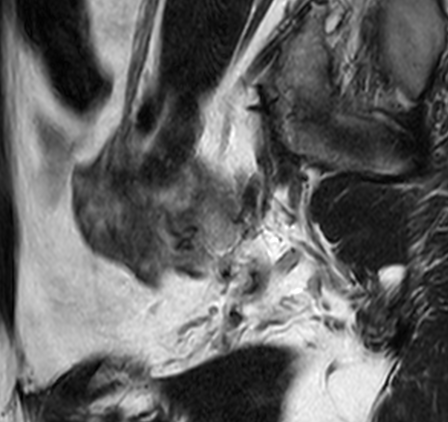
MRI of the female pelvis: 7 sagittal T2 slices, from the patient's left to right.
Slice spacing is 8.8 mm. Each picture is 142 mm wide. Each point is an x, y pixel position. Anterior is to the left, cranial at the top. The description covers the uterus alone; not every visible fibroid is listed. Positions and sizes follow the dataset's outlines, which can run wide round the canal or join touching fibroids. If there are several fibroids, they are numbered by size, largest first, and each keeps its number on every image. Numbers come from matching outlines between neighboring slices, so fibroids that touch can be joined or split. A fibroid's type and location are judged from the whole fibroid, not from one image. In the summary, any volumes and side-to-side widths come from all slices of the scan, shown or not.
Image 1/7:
The plane lies through the left lateral part of the uterus, away from the endometrium.
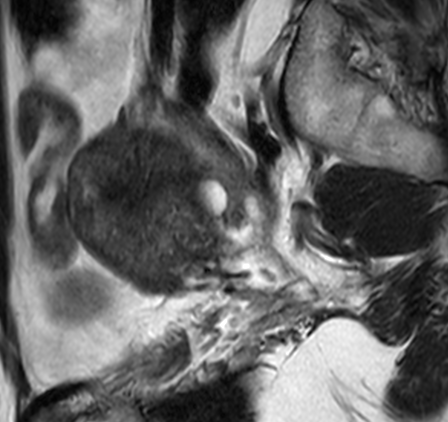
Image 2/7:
Level: through the left lateral part of the uterus, away from the endometrium.
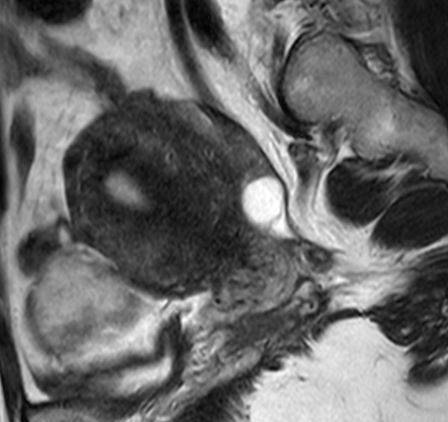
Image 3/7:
The slice passes through the body of the uterus and its endometrium. Two myomas are recorded on this image. Myoma 2 at (164, 260): 2.0 x 1.4 cm, intramural, in the anterior body. Myoma 3 at (71, 163): 8 x 6 mm, intramural/subserosal, at the fundus. Myoma 2 lies 9 mm from the endometrium.
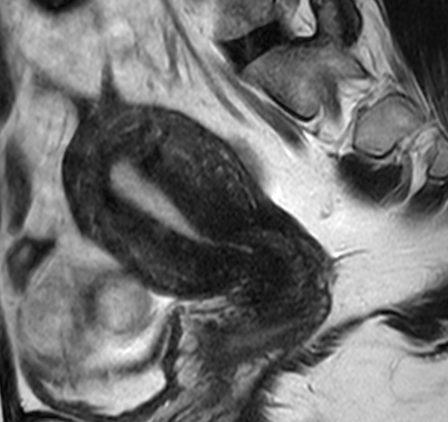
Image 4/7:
Level: through the endometrial canal. Endometrial thickness is about 8 mm here.
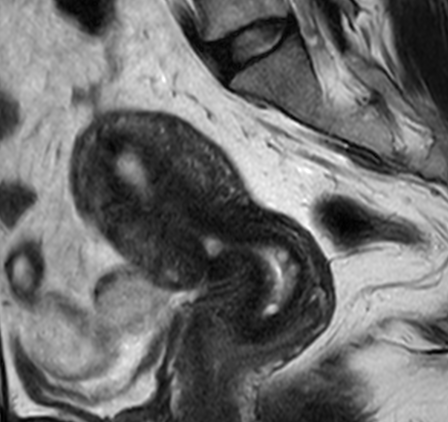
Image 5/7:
The slice passes through the body of the uterus and its endometrium. At least three nabothian cysts are seen, the largest 5 mm.
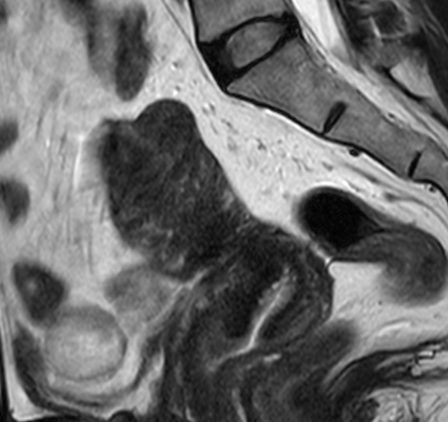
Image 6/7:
The plane lies through the endocervical canal, with the endometrium out of plane. At least one myoma is seen. Myoma 1 at (167, 126): 2.0 x 1.8 cm, high in the posterior body, near the fundus.
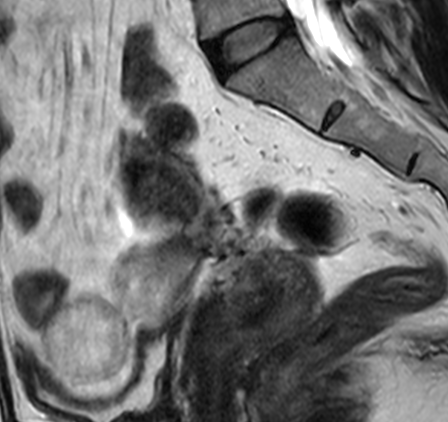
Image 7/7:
The slice passes through the right lateral part of the uterus. At least one myoma is seen. Myoma 1 at (170, 126): 1.7 x 1.6 cm, in the posterior body just below the fundus.
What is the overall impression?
The uterus is anteverted. At least five myomas are recorded. Myoma 1 (image 6): 2.0 x 1.8 x 1.8 cm, in the posterior body just below the fundus. Myoma 2 (image 3): 2.0 x 1.4 cm, intramural, in the anterior uterine body. Total myoma volume is about 8 mL. Nabothian cysts are present, up to 5 mm. The diagnosis of leiomyoma was confirmed by pathology.